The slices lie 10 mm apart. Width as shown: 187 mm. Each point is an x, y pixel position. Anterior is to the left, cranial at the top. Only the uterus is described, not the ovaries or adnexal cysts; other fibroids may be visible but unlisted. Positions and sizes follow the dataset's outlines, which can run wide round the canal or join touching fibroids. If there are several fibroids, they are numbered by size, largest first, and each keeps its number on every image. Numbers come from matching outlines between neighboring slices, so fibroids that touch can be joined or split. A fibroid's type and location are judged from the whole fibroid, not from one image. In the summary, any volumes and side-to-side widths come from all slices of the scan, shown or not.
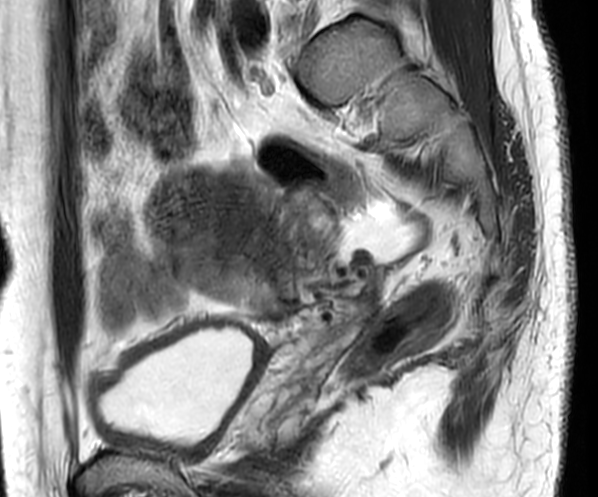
MRI of the pelvis: 8 sagittal T2-weighted images, ordered from the patient's left to right.
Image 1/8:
This image runs through the left lateral part of the uterus, away from the endometrium.
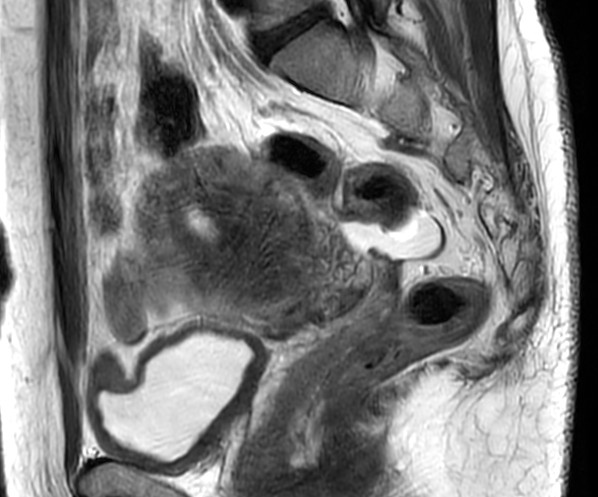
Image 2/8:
This image runs through the endometrial canal.
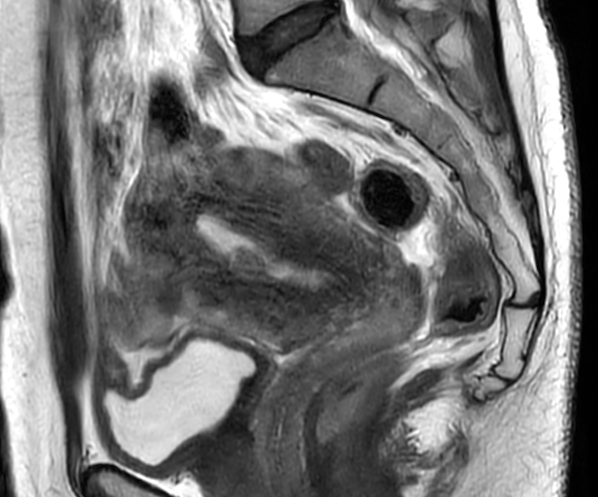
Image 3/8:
The slice passes through the endometrial canal. Four fibroids are recorded on this image. Fibroid 2 at (162, 212): 1.3 x 1.0 cm, in the fundus. Fibroid 4 at (310, 222): 1.4 x 1.0 cm, intramural, in the posterior body just above the isthmus, T2 isointense to the myometrium. Fibroid 6 at (240, 162): 1.2 x 1.0 cm, intramural/subserosal, in the posterior fundus, T2 isointense to the myometrium. Fibroid 7 at (244, 262): 1.2 x 0.9 cm, submucosal.
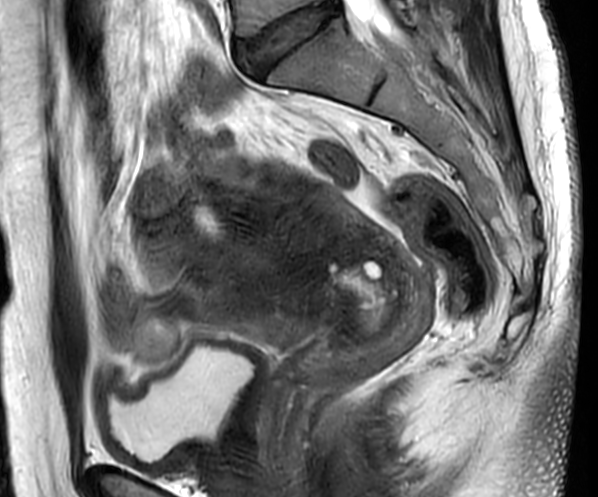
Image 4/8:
This image runs along the endocervical canal and up the endometrial canal. This slice shows at least two fibroids. Fibroid 2 at (155, 190): 2.2 x 1.5 cm, intramural/subserosal, in the fundus. Fibroid 5 at (197, 270): 1.4 x 1.0 cm, intramural, in the anterior body, T2 isointense to the myometrium. There is a nabothian cyst of 7 mm.
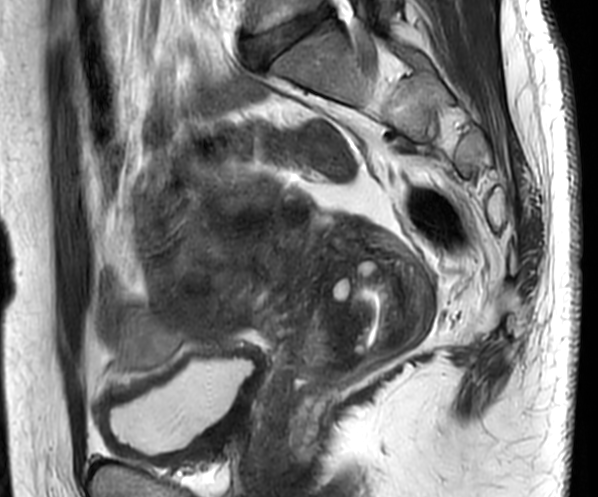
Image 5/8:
Level: through the cervix and its canal but beside the endometrium. Three fibroids are recorded on this image. Fibroid 1 at (197, 301): 3.4 x 2.4 cm. Fibroid 3 at (250, 218): 1.5 x 1.0 cm, intramural, in the posterior uterine body, T2 hypointense to the myometrium. Fibroid 8 at (292, 213): 1.1 x 0.9 cm, intramural, in the posterior body just above the isthmus, T2 hypointense to the myometrium. There are nabothian cysts, up to 8 mm.
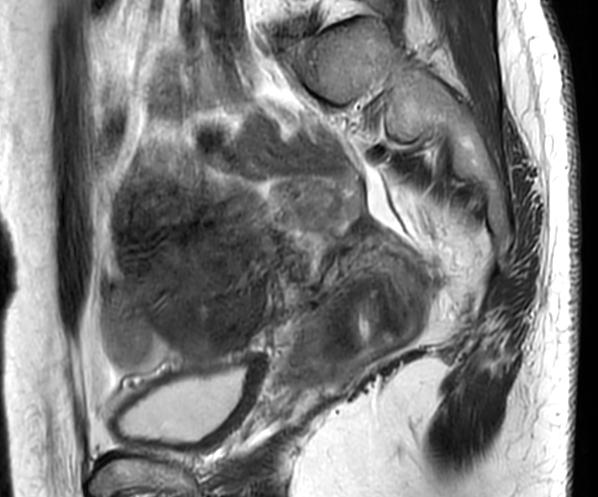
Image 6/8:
The slice passes through the cervix and its canal but beside the endometrium. One fibroid is recorded on this image. Fibroid 1 at (198, 278): 6.4 x 4.1 cm, subserosal, T2 hypointense to the myometrium. There are nabothian cysts, up to 5 mm.
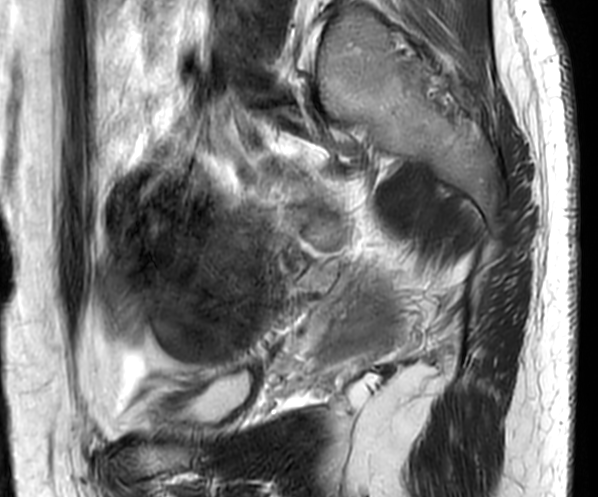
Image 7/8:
The plane lies through the right lateral part of the uterus. One fibroid is recorded on this image. Fibroid 1 at (208, 294): 6.7 x 4.2 cm, subserosal, T2 hypointense to the myometrium. Fibroid 1 is mostly exophytic.
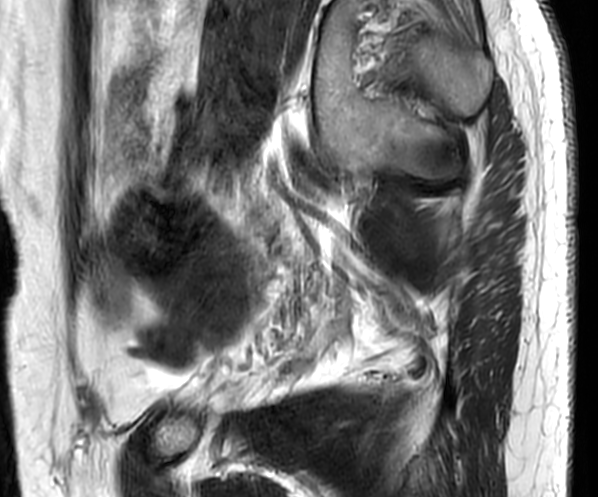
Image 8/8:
This image runs through fibroid tissue at the edge of the uterus. One fibroid is recorded on this image. Fibroid 1 at (181, 255): 5.8 x 3.4 cm, subserosal, T2 hypointense to the myometrium.
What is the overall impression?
- The uterus lies anteverted.
- Uterine size with any fibroids: about 9.9 x 5.9 x 8.5 cm, 260 mL.
- At least 11 fibroids are recorded.
- Fibroid 1, the largest (image 7): 6.7 x 4.2 x 4.5 cm, subserosal, T2 hypointense to the myometrium.
- Fibroid 2 (image 4): 2.2 x 1.5 x 2.0 cm, intramural/subserosal, in the fundus.
- Fibroid 3 (image 5): 1.5 x 1.0 cm, intramural, in the posterior uterine body, T2 hypointense to the myometrium.
- The fibroids together take up about 71 mL.
- Nabothian cysts are present, up to 8 mm.
- The diagnosis of leiomyoma was confirmed by pathology.